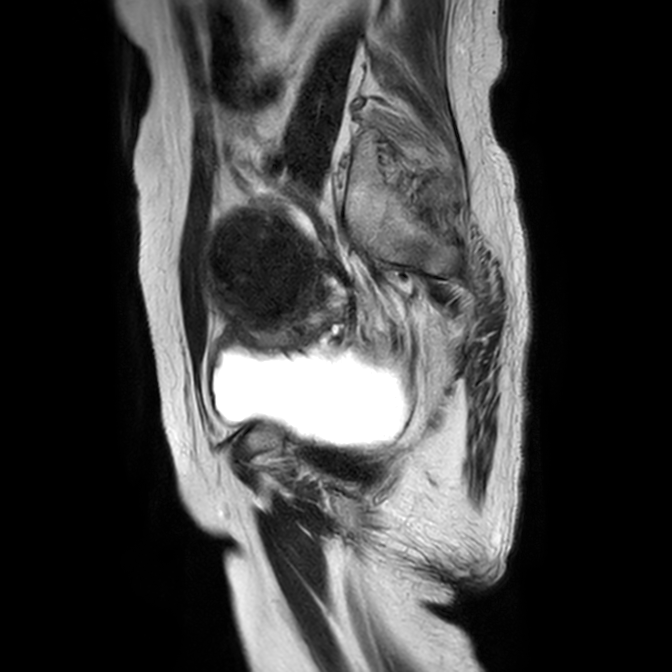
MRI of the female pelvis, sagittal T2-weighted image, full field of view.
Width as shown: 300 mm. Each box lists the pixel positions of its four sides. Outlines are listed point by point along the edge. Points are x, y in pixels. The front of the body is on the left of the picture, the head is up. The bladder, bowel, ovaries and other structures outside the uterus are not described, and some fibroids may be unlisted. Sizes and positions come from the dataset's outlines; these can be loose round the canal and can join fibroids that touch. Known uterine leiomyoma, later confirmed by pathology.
Level: through the lateral part of the uterus. A myoma measures 4.9 x 3.8 cm. This slice cuts it off-center. It is T2 hypointense to the myometrium.
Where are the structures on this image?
The uterus lies at box left=201, top=192, right=332, bottom=335.
The myoma lies at box left=213, top=218, right=306, bottom=315.